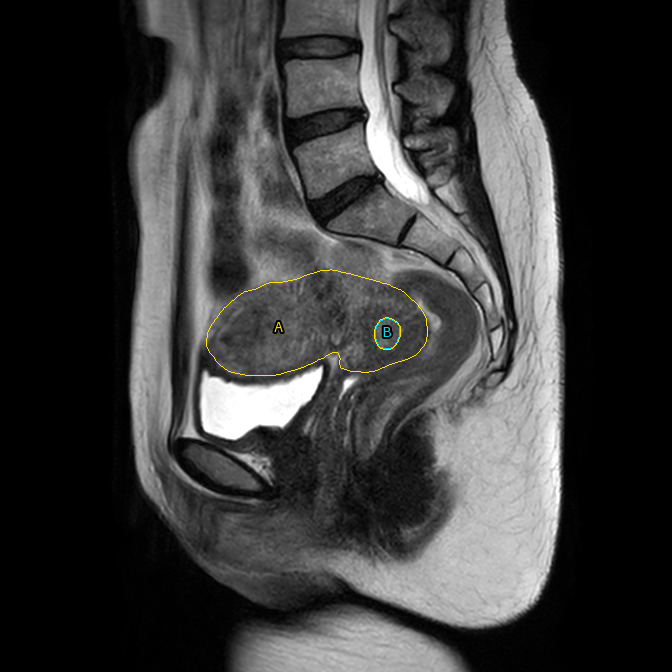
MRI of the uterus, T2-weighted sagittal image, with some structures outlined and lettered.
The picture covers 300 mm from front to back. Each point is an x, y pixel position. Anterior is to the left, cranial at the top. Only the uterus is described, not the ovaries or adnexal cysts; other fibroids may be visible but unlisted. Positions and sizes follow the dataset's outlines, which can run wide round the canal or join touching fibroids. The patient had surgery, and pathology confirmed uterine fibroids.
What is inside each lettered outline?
A: myometrium and cervical stroma
B: endocervical canal
The plane lies through the endocervical canal, with the endometrium out of plane.